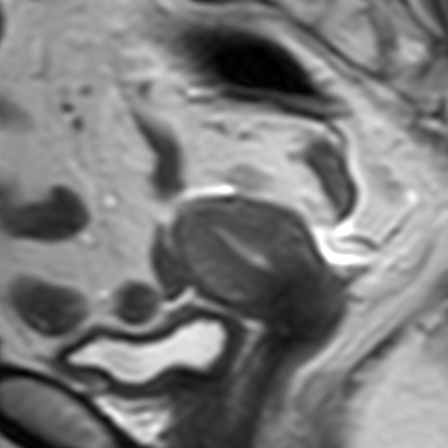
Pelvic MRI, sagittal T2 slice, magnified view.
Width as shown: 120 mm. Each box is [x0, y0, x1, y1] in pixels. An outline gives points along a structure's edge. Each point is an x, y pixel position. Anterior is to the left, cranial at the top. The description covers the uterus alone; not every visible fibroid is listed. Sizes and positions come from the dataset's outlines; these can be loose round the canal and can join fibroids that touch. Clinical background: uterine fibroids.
The slice passes through the uterine canal.
Uterus: outline 204,195 263,198 299,212 347,283 344,319 325,339 277,339 257,316 195,291 173,223 187,201.
The uterine canal lies at outline 212,229 226,229 257,254 263,254 274,271 246,260 235,252 232,243 226,237.